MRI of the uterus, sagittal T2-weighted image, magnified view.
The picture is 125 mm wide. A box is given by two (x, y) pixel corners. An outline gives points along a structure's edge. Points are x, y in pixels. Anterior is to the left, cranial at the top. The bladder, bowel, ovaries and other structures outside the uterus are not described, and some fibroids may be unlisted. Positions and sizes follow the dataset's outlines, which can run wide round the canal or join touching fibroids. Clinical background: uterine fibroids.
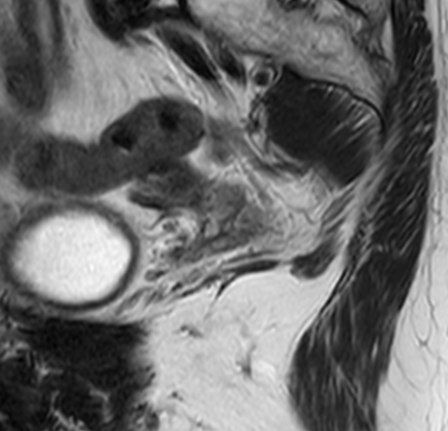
This image runs through the lateral part of the uterus.
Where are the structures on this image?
The whole uterus occupies box (130, 163)-(201, 208).